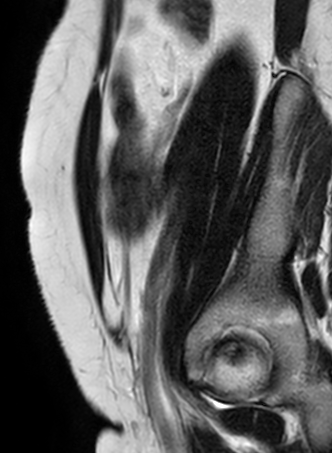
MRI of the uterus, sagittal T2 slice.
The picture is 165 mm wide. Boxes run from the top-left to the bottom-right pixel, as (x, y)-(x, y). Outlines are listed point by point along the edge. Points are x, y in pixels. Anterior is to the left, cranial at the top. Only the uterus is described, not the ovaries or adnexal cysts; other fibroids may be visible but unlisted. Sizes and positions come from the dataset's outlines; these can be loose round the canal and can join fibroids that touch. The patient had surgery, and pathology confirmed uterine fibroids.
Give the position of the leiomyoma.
Box (113, 160)-(155, 232).
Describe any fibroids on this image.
There is a 3.7 x 2.3 cm leiomyoma. This slice cuts it off-center. It is hypointense to the myometrium on T2.
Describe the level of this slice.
This image runs through a fibroid, away from the endometrium.